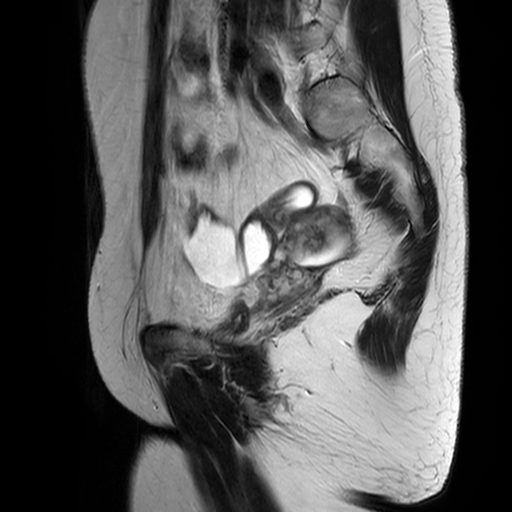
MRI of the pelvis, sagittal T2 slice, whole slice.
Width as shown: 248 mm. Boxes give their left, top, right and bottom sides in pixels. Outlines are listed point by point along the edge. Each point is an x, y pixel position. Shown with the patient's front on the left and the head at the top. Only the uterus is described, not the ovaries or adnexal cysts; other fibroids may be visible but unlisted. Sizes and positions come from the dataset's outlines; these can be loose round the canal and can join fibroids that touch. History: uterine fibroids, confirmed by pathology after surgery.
The plane lies through the lateral part of the uterus, away from the endometrium.
The whole uterus lies at outline (316, 205) (335, 205) (345, 210) (351, 219) (350, 233) (338, 248) (324, 256) (305, 258) (285, 252) (281, 241) (291, 212).